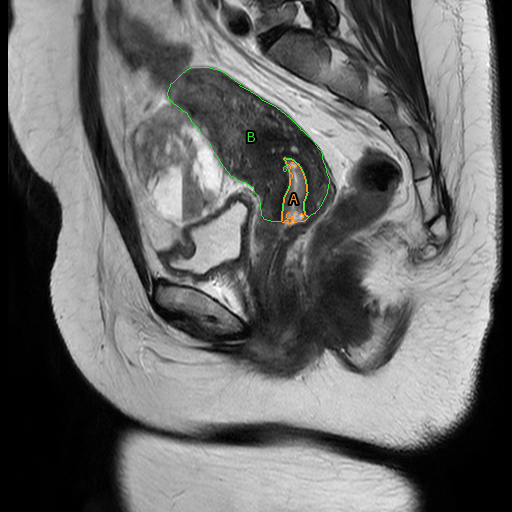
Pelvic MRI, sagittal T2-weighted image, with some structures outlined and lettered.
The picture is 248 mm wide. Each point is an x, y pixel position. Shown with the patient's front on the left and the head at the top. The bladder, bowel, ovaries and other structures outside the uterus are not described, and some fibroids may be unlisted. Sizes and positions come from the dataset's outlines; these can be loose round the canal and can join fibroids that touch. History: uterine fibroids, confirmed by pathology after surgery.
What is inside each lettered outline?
A: endocervical canal
B: myometrium and cervical stroma
The slice passes through the cervix and its canal but beside the endometrium. There are nabothian cysts, up to 4 mm.